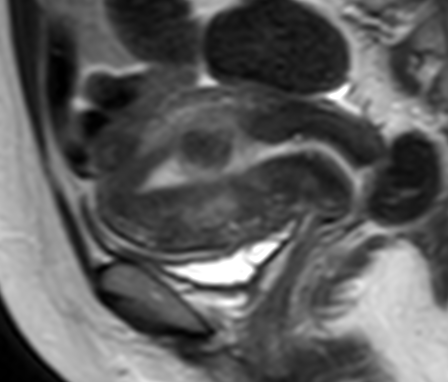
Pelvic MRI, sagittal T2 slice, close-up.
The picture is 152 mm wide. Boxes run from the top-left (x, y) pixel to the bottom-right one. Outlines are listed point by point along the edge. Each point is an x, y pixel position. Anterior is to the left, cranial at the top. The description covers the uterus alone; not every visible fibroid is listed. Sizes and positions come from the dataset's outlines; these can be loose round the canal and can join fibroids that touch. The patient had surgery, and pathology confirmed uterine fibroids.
The plane lies through the endometrial and endocervical canals. Anteverted uterus. In this plane the uterus measures 10.1 x 5.5 cm, fibroids included. This slice shows at least two fibroids. Fibroid 1: 2.0 x 1.6 cm. Fibroid 2: 1.8 x 1.3 cm, intramural, at the posterior fundus, T2 hypointense to the myometrium. This slice cuts fibroid 1 off-center.
Uterus: outline 236,83 276,85 345,107 376,130 383,154 358,172 341,212 298,203 278,227 183,250 143,250 116,236 96,212 98,176 92,167 107,125 181,92.
The endometrial and endocervical canal is seen at outline 296,136 323,138 341,147 361,174 356,185 330,154 314,147 296,147 218,178 161,185 141,194 132,190 156,165 172,158 181,158 183,165 196,174 218,174 232,165 234,154 243,147 276,145.
Fibroid 1 lies at outline 190,132 210,132 227,138 232,145 230,165 218,172 196,172 185,165 178,152 178,138.
Fibroid 2 occupies outline 112,132 136,136 141,141 130,158 116,170 98,170 98,141 103,134.